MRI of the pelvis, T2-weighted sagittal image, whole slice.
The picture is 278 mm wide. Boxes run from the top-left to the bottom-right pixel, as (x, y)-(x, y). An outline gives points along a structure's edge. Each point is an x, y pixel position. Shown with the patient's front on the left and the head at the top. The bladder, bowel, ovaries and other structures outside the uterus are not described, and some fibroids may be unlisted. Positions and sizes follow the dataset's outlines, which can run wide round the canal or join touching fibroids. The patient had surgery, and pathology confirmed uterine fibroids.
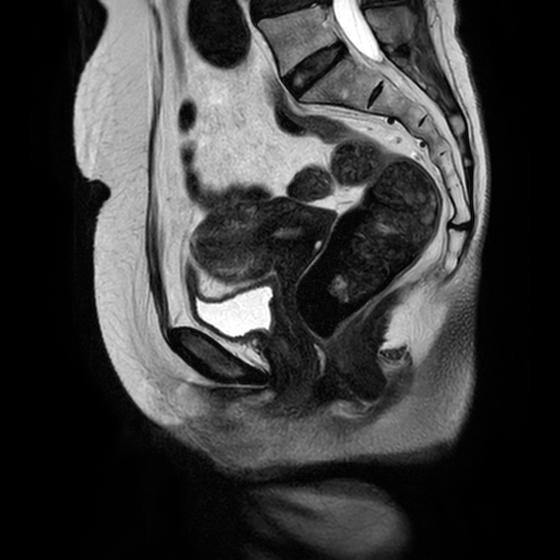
Level: through the endocervical canal and the edge of the endometrial canal. There is a nabothian cyst of 4 mm.
The uterus with any fibroids occupies box (189, 199)-(335, 283).
The endocervical canal occupies box (274, 228)-(300, 237).
Endometrium: outline (204, 245) (210, 246) (216, 249) (208, 249).
The nabothian cyst lies at box (315, 241)-(320, 247).